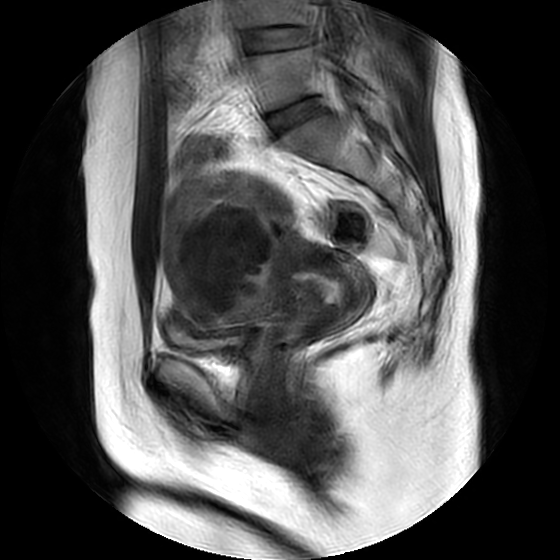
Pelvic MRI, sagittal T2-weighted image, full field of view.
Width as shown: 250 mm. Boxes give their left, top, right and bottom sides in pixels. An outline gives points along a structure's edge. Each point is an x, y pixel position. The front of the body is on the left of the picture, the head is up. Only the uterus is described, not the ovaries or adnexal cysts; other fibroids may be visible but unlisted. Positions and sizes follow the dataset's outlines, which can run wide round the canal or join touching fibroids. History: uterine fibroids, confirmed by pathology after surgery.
The plane lies through the cervix and its canal but beside the endometrium. This slice shows at least four fibroids. Fibroid 1 at (217, 252): 5.0 x 4.0 cm, T2 hypointense to the myometrium. Fibroid 2 at (217, 192): 1.1 x 0.7 cm, T2 isointense to the myometrium. Fibroid 3 at (258, 186): 10 x 6 mm, intramural. Fibroid 4 at (275, 228): 9 x 5 mm, intramural.